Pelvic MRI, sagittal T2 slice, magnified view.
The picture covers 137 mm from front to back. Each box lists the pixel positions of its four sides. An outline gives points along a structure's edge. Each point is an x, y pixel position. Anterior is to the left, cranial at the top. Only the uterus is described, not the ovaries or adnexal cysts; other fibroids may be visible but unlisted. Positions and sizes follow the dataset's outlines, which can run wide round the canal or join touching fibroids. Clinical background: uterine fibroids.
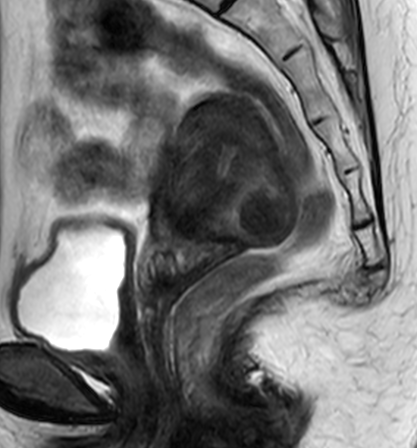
The slice passes through the body of the uterus and its endometrium. A 17 x 16 mm intramural fibroid is seen in the posterior uterine body.
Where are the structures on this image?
The uterus lies at outline (204, 99) (243, 100) (263, 116) (295, 196) (295, 228) (284, 240) (182, 241) (163, 218) (166, 151) (187, 109).
The endometrial canal lies at box left=216, top=144, right=237, bottom=181.
Fibroid: outline (257, 187) (269, 187) (287, 204) (285, 223) (275, 234) (250, 234) (241, 225) (243, 200).